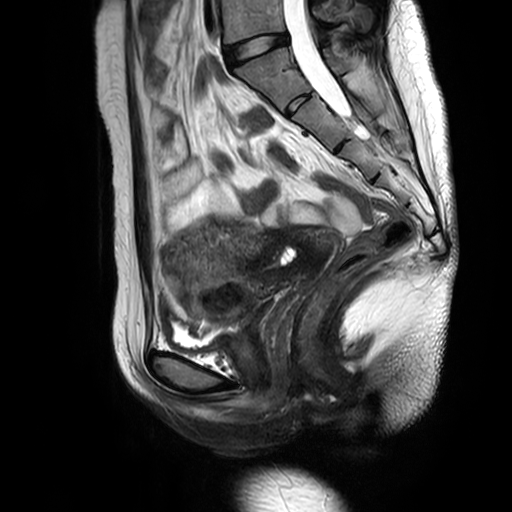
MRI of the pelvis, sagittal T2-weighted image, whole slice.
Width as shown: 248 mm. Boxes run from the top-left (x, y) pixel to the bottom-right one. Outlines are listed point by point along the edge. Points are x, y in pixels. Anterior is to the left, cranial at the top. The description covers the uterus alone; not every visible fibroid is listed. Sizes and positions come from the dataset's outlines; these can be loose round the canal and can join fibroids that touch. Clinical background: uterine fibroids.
This image runs through the endocervical canal, with the endometrium out of plane. A 2.1 x 1.5 cm myoma is seen. It is T2 hypointense to the myometrium. At least two nabothian cysts are seen, the largest 6 mm.
[{"name": "whole uterus", "at": "box (162, 215) to (333, 320)"}, {"name": "endocervical canal", "at": "outline 287,247 291,247 295,251 291,247 288,247 286,249 286,251 291,256 295,255 290,261 288,261 287,263 286,260 281,256 279,262 281,265 284,265 277,265 263,270 273,265"}, {"name": "myoma", "at": "box (201, 283) to (243, 314)"}, {"name": "nabothian cyst 1", "at": "box (284, 248) to (295, 260)"}, {"name": "nabothian cyst 2", "at": "box (280, 257) to (286, 264)"}]